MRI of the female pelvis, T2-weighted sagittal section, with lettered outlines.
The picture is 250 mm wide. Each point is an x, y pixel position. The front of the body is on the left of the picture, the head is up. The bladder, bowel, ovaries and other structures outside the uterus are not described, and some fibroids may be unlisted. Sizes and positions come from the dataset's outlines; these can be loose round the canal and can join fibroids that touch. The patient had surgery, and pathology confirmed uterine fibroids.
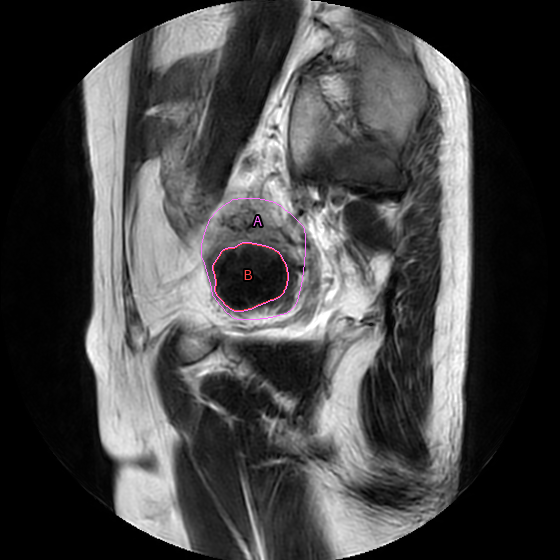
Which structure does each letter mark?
A: myometrium
B: leiomyoma
This image runs through the lateral part of the uterus, away from the endometrium. A 3.4 x 3.2 cm intramural leiomyoma is seen. It is T2 hypointense to the myometrium.